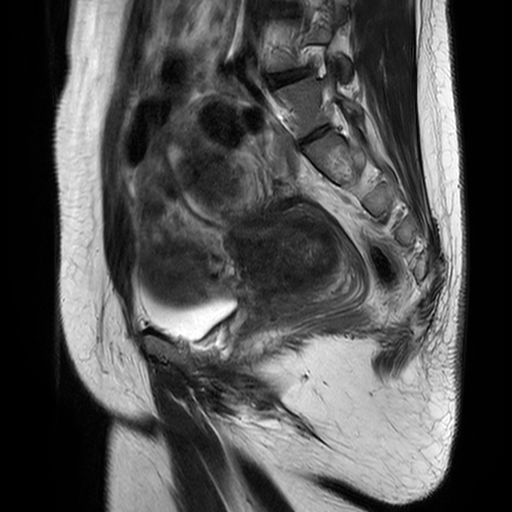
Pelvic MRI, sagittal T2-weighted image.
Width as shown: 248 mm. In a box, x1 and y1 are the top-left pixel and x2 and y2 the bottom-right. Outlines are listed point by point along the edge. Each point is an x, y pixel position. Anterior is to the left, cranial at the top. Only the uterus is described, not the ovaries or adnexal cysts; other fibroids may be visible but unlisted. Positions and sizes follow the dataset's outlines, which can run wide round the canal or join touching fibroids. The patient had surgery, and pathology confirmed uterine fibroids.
The slice passes through the endometrial canal. Seven leiomyomas are recorded on this image. Leiomyoma 1: 38 x 35 mm, intramural/subserosal, in the anterior body, T2 hypointense to the myometrium. Leiomyoma 2: 35 x 26 mm, submucosal, in the posterior body, T2 hypointense to the myometrium. Leiomyoma 3: 26 x 23 mm, T2 isointense to the myometrium. Leiomyoma 4: 27 x 20 mm, intramural, at the posterior fundus, T2 hypointense to the myometrium. Leiomyoma 5: 21 x 16 mm, intramural/subserosal, in the anterior body just below the fundus, T2 hypointense to the myometrium. Leiomyoma 6: 15 x 12 mm, intramural, in the posterior body just below the fundus, T2 hypointense to the myometrium. Leiomyoma 7: 16 x 9 mm, submucosal, T2 hypointense to the myometrium. The distance from leiomyoma 1 to the endometrium is 12 mm. This slice cuts leiomyoma 1 off-center.
The uterus with any fibroids occupies outline 216,93 255,101 291,135 299,152 301,189 332,215 340,232 344,268 332,288 310,299 230,291 187,307 172,307 154,299 141,284 138,219 133,214 137,167 156,131 193,101.
Endometrial canal: outline 172,141 184,149 185,154 176,163 176,169 181,185 193,200 206,204 237,228 259,231 278,225 276,228 265,236 246,236 198,215 187,205 179,189 178,181 171,171 167,146.
Leiomyoma 1 occupies outline 175,236 186,236 198,243 209,257 210,276 206,292 187,307 166,306 154,299 141,284 137,267 140,251 148,241.
Leiomyoma 2 is seen at outline 195,150 212,150 229,159 241,182 241,193 234,201 218,205 202,203 185,190 177,163.
Leiomyoma 3 is seen at outline 299,230 318,232 329,242 333,262 324,272 319,274 293,272 283,262 281,253 284,241 288,235.
Leiomyoma 4 lies at outline 217,100 231,105 239,115 239,124 244,131 244,137 237,148 227,147 212,140 199,128 197,114 200,108.
Leiomyoma 5: outline 143,184 152,189 163,201 164,216 158,223 148,223 133,214 138,189.
Leiomyoma 6 lies at outline 255,105 264,113 264,125 259,132 249,133 241,122 241,112 244,107.
Leiomyoma 7: outline 162,170 170,170 177,181 178,189 181,191 177,198 173,199 163,191 158,174.